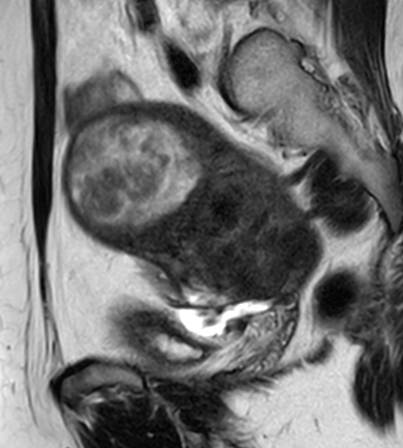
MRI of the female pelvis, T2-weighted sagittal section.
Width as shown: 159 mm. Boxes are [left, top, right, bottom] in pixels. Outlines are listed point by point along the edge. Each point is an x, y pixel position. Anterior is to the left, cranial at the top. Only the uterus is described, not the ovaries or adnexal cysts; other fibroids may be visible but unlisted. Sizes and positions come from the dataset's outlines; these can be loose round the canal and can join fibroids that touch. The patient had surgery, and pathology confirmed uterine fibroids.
Level: through the lateral part of the uterus, away from the endometrium. This slice shows at least three fibroids. Fibroid 1 at (125, 172): 5.4 x 4.6 cm, intramural, reaching the serosa, heterogeneous T2 signal. Fibroid 2 at (225, 204): 1.9 x 1.6 cm, intramural, T2 hypointense to the myometrium. Fibroid 3 at (295, 244): 1.8 x 1.3 cm, intramural, T2 hypointense to the myometrium.